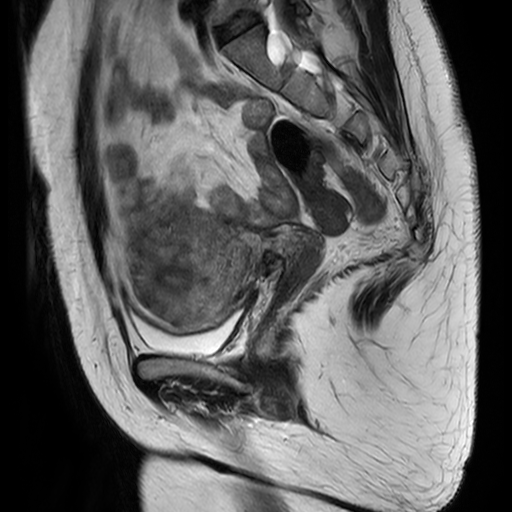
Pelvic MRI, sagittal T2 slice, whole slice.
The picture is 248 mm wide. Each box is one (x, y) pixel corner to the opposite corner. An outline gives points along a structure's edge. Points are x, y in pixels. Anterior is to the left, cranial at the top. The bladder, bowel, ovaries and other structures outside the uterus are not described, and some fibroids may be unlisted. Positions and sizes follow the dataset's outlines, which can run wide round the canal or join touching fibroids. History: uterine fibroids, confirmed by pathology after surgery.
This image runs through the myometrium, at the margin of the endometrial canal.
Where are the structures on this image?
The uterus (part 1) lies at box (126, 211) to (261, 326).
Uterus (part 2): box (293, 233) to (320, 275).
The endometrial canal occupies box (165, 276) to (182, 282).